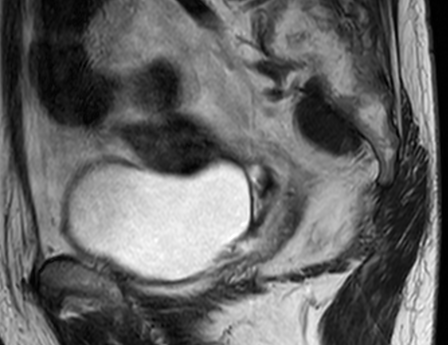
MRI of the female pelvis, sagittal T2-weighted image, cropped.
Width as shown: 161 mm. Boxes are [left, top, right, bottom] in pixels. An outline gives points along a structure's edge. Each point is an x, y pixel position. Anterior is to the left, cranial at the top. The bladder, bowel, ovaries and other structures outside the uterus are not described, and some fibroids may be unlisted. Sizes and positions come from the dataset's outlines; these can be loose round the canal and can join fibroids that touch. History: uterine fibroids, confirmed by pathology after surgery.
The slice passes through the lateral part of the uterus, away from the endometrium.
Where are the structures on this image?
Uterus with any fibroids: outline 169,116 196,122 214,137 214,157 190,175 152,169 125,136 128,126.